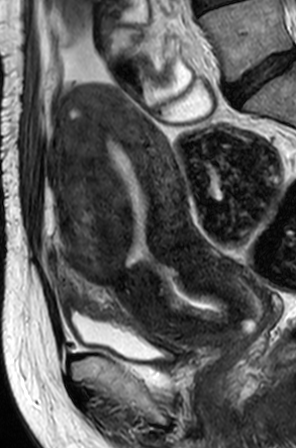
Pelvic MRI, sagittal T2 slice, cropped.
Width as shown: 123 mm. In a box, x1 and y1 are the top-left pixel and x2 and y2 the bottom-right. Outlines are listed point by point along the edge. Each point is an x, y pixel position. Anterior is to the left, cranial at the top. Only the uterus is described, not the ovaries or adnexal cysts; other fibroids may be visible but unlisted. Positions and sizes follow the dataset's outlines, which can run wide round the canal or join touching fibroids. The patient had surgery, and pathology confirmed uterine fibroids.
Findings: The slice passes along the endocervical canal and up the endometrial canal. A fibroid in the anterior uterine body at (97, 238) measures 2.6 x 2.5 cm. It is larger on neighboring slices. It has heterogeneous T2 signal. There is a nabothian cyst of 7 mm.
Impression: Uterine fibroid, 2.6 x 2.5 cm in this plane.